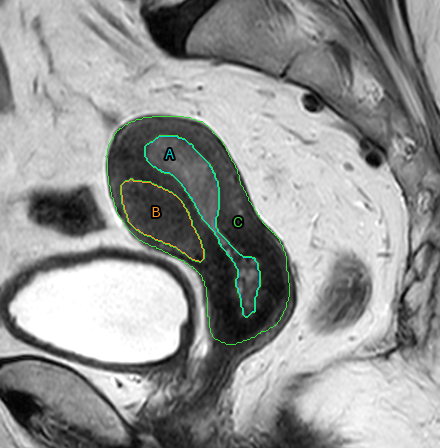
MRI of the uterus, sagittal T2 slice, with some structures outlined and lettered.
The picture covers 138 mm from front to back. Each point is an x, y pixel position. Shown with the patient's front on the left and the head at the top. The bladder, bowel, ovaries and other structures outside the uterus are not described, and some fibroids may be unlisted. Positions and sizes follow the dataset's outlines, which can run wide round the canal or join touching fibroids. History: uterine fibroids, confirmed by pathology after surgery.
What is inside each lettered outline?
A: endometrial and endocervical canal
B: myoma
C: myometrium and cervical stroma
This image runs along the endocervical canal and up the endometrial canal. Anteverted uterus. A myoma in the anterior body just above the isthmus measures 35 x 16 mm. The endometrium is about 10 mm thick on this image.